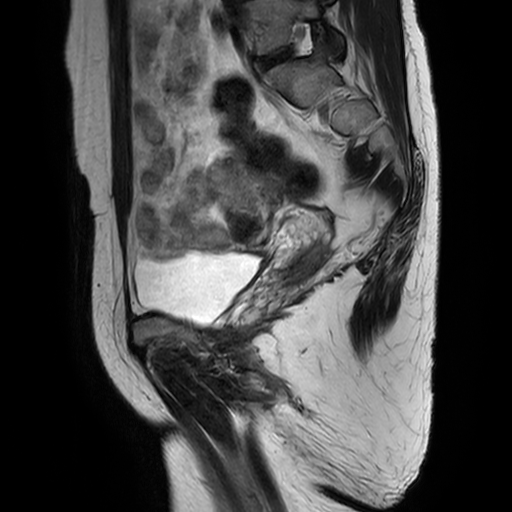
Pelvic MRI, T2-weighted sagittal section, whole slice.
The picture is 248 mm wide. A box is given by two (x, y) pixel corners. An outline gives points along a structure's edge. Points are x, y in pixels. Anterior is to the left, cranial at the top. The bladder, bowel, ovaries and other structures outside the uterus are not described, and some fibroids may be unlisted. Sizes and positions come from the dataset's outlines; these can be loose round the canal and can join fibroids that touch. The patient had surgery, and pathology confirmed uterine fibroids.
Level: through the lateral part of the uterus. A subserosal myoma at (244, 226) measures 17 x 15 mm. More than half of it projects beyond the myometrium. It is hypointense to the myometrium on T2.